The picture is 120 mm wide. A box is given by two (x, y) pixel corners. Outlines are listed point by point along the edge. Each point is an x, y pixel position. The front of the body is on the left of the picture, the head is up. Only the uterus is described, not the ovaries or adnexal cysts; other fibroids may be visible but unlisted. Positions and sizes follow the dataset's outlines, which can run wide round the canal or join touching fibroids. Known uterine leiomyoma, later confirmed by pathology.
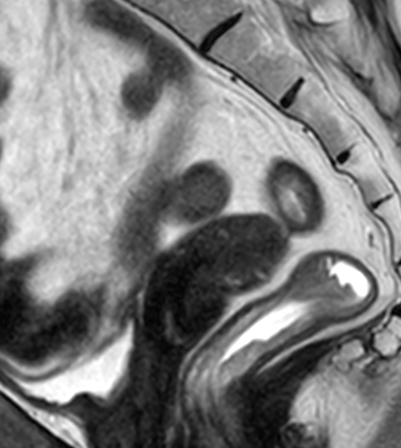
Pelvic MRI, sagittal T2 slice, close-up.
Level: through the cervix and its canal but beside the endometrium.
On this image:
- Uterus with any fibroids: box (145, 213)-(286, 355)
- Endocervical canal: box (164, 311)-(183, 341)